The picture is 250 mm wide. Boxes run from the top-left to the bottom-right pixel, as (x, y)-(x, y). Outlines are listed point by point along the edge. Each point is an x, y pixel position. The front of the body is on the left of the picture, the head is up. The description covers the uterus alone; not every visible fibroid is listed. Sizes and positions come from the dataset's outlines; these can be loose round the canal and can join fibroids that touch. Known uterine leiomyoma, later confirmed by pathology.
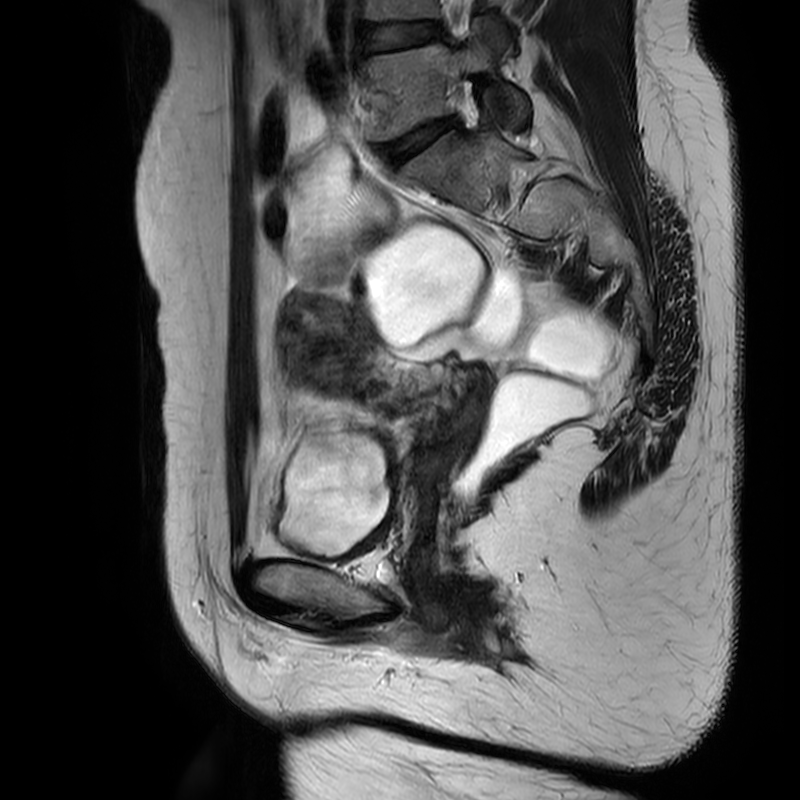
MRI of the pelvis, T2-weighted sagittal image, whole slice.
This image runs through the lateral part of the uterus, away from the endometrium.
Whole uterus (part 1): outline (292, 288) (350, 300) (383, 337) (385, 344) (372, 353) (373, 368) (362, 383) (360, 402) (327, 400) (288, 387) (277, 376) (272, 338) (281, 302).
The whole uterus (part 2) is seen at outline (474, 361) (489, 369) (492, 390) (471, 442) (450, 461) (425, 472) (417, 471) (414, 462) (418, 440) (467, 392) (471, 376) (466, 365).